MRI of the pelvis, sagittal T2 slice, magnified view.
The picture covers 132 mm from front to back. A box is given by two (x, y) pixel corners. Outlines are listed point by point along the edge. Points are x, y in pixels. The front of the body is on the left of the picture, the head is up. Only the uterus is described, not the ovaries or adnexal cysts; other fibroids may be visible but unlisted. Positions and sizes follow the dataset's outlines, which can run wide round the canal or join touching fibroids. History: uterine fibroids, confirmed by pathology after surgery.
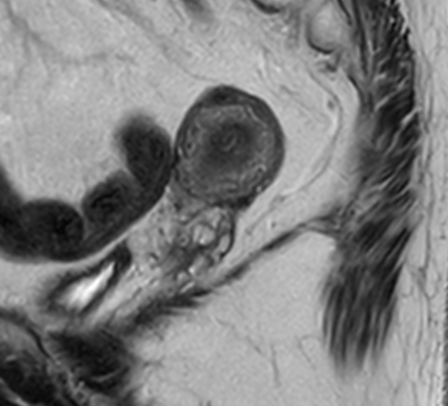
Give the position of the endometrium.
Outline (234, 138) (234, 143) (231, 147) (231, 148) (229, 148) (227, 150) (224, 150) (222, 148) (222, 147) (226, 147) (227, 145) (229, 145) (231, 143) (231, 142).
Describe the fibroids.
An 8 x 5 mm leiomyoma is seen in the anterior fundus at (220, 94). This slice cuts it off-center.
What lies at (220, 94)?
Leiomyoma.
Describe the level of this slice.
This image runs through the edge of the endometrial canal.